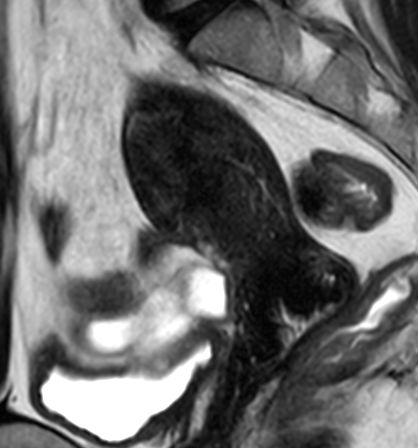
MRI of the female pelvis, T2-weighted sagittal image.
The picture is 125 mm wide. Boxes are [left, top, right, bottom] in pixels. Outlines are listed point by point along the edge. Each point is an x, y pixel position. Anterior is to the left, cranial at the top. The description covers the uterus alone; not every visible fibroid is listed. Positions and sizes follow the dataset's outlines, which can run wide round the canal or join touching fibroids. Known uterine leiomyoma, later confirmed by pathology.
Level: through the cervix and its canal but beside the endometrium.
The whole uterus occupies outline 151,83 214,98 244,116 266,140 300,226 350,266 350,297 299,325 277,360 256,365 224,267 196,242 161,232 136,203 120,136 131,105.
The endocervical canal is seen at outline 281,302 284,310 290,317 297,319 299,325 295,329 289,325 281,315 279,312.